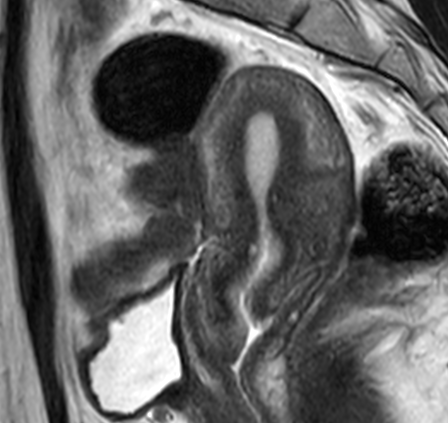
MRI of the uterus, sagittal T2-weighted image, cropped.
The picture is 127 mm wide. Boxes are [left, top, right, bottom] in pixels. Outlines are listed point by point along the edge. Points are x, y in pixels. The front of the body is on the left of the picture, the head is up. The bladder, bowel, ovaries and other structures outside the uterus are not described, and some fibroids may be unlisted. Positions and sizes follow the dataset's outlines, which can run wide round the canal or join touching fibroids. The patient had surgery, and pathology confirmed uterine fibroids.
This image runs through the endometrial and endocervical canals. A fibroid in the posterior body just above the isthmus at (313, 206) measures 2.5 x 2.3 cm. It is T2 isointense to the myometrium.